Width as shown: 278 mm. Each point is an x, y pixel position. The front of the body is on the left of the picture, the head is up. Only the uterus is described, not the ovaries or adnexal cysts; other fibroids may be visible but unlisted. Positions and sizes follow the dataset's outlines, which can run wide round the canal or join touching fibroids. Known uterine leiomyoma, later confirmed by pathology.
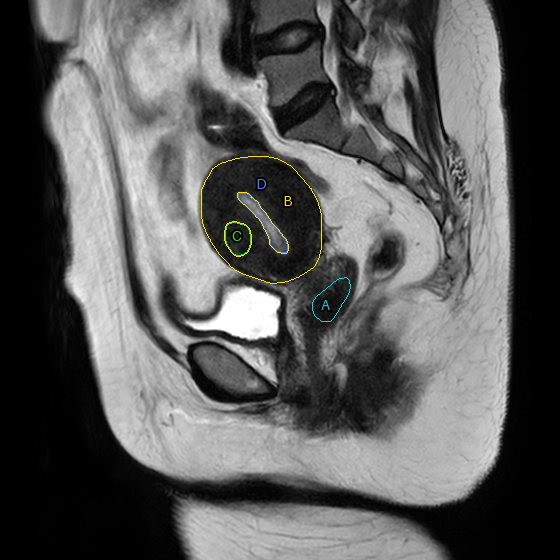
MRI of the uterus, T2-weighted sagittal section, with lettered outlines.
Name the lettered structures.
A: myometrium
B: myometrium
C: fibroid
D: endometrial canal
Level: through the body of the uterus and its endometrium. A 17 x 14 mm intramural fibroid is seen in the anterior uterine body at (237, 236). It is about isointense to the myometrium on T2.